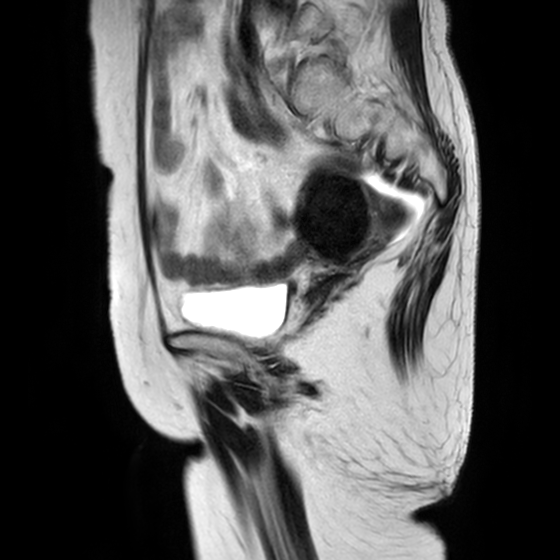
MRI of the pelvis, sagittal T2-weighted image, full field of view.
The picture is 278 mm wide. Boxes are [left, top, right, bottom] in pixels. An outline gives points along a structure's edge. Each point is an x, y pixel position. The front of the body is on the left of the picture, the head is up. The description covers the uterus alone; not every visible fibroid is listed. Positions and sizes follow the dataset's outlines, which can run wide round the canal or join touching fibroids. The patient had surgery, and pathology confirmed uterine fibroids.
Level: through the myometrium, at the margin of the endometrial canal. At least two fibroids are seen. Fibroid 1 at (332, 212): 46 x 38 mm, in the anterior body just above the isthmus. Fibroid 2 at (393, 217): 12 x 10 mm, intramural. Both are hypointense to the myometrium on T2.